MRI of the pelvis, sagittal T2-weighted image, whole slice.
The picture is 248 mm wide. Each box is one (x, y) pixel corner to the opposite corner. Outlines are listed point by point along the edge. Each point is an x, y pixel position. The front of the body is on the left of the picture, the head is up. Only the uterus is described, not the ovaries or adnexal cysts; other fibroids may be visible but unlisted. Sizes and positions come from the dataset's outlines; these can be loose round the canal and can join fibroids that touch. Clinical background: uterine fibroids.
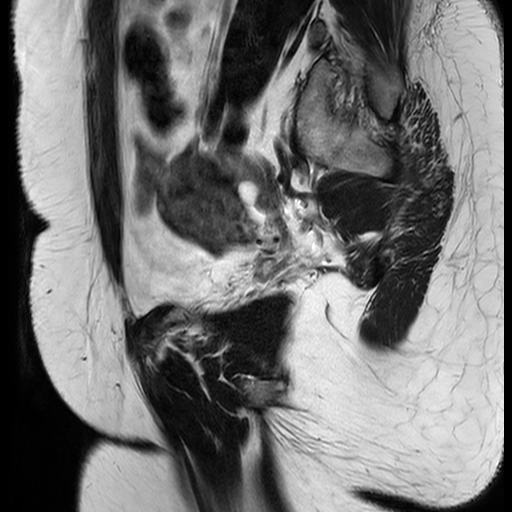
The plane lies through the lateral part of the uterus, away from the endometrium.
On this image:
- Whole uterus: outline 190,147 234,171 236,196 256,227 255,238 227,243 215,254 177,235 163,219 158,206 160,181 172,158